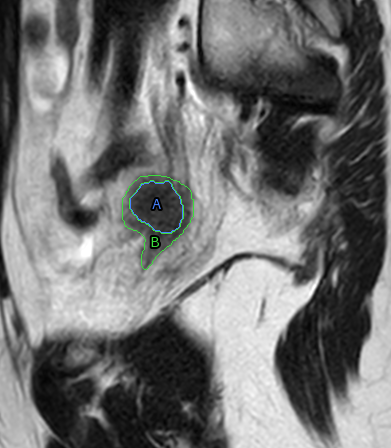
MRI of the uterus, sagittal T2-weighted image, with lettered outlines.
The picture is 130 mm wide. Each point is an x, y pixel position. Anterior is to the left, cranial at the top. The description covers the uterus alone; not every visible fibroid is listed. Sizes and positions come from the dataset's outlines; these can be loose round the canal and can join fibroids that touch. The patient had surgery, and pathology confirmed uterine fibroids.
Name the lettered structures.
A: fibroid
B: myometrium
Level: through the lateral part of the uterus. There is a 1.9 x 1.6 cm fibroid at (157, 205). It is T2 isointense to the myometrium.